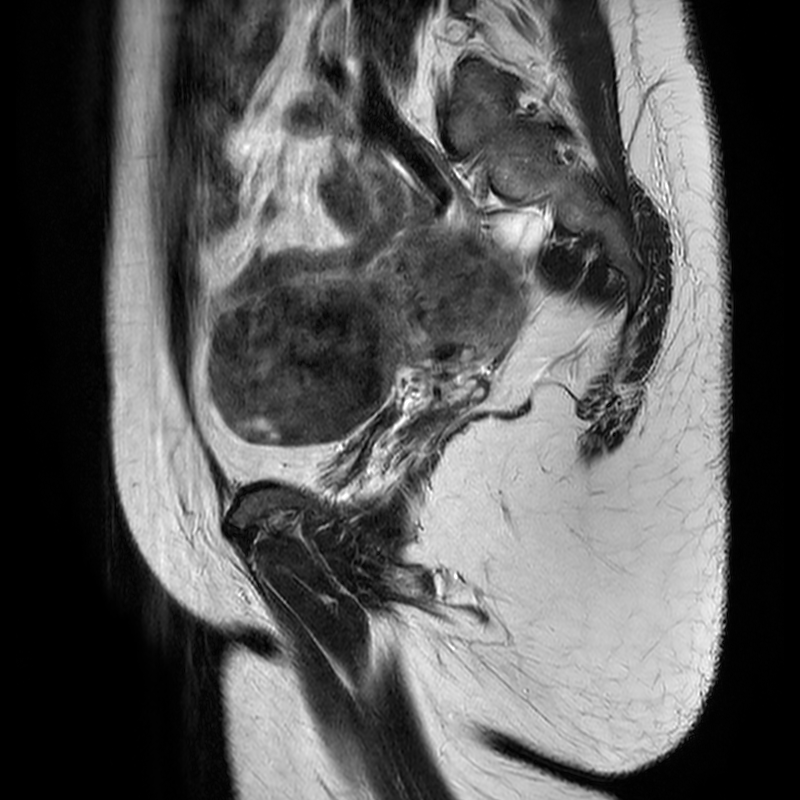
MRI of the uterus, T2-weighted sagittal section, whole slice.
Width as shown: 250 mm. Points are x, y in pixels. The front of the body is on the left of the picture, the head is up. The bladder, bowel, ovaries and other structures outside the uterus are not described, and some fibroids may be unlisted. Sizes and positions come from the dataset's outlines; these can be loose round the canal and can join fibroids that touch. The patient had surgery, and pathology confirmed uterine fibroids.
The plane lies through the lateral part of the uterus, away from the endometrium. A 6.4 x 5.3 cm subserosal fibroid is seen. On T2 it is hypointense relative to the myometrium.
The myometrium lies at (450, 298).
The fibroid is seen at (307, 360).